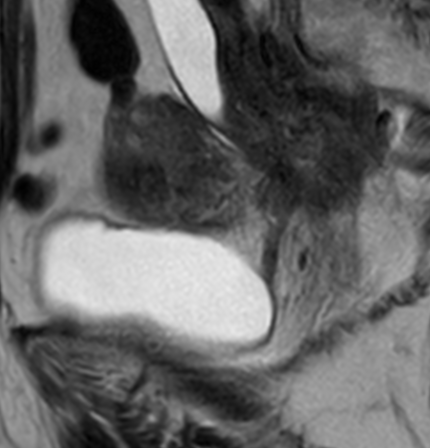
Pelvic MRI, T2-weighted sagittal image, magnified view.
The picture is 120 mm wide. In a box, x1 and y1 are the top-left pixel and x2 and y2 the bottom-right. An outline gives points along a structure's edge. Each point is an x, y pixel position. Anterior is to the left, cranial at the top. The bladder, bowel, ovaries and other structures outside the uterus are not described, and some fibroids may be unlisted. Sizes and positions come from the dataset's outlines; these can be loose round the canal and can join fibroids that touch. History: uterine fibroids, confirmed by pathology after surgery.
The slice passes through the lateral part of the uterus. A 22 x 16 mm intramural/subserosal leiomyoma is seen at (134, 184). On T2 it is hypointense relative to the myometrium.